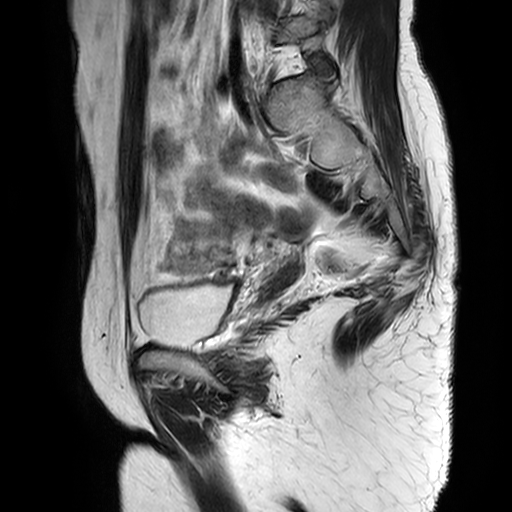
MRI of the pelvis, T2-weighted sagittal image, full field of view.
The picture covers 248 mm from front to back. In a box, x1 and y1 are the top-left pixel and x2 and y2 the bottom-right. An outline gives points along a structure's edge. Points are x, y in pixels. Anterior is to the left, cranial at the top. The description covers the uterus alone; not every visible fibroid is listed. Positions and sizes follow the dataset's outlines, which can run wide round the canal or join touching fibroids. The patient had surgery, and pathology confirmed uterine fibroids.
The slice passes through the lateral part of the uterus.
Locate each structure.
The whole uterus lies at box x1=160 y1=247 x2=235 y2=273.